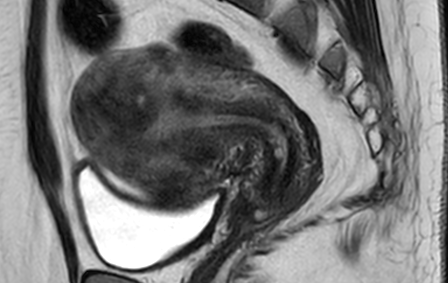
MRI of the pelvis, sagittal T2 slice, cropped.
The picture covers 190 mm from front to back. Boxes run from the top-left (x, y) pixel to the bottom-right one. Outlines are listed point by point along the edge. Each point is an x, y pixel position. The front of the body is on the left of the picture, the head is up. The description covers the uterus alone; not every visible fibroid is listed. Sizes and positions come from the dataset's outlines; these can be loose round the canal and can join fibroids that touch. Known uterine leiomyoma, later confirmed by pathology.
The slice passes through the endometrial canal. Five myomas are recorded on this image. Myoma 1: 31 x 27 mm, submucosal, at the posterior fundus, T2 hypointense to the myometrium. Myoma 2: 28 x 15 mm, in the anterior body. Myoma 3: 16 x 10 mm, intramural, in the anterior body, T2 hypointense to the myometrium. Myoma 4: 17 x 9 mm, intramural/subserosal, high in the posterior body, near the fundus, T2 isointense to the myometrium. Myoma 5: 13 x 8 mm, submucosal, in the posterior body, T2 hypointense to the myometrium. A 7 mm nabothian cyst is seen.
[{"name": "uterus", "at": "box (72, 46) to (320, 221)"}, {"name": "endometrial and endocervical canal", "at": "outline 165,109 172,111 180,109 182,112 206,111 251,116 264,121 274,120 279,123 287,136 287,166 278,187 272,189 281,161 259,131 244,125 186,127 165,138 151,139 145,133 159,117 159,111"}, {"name": "myoma 1", "at": "box (92, 70) to (158, 143)"}, {"name": "myoma 2", "at": "box (145, 173) to (209, 207)"}, {"name": "myoma 3", "at": "box (184, 144) to (222, 166)"}, {"name": "myoma 4", "at": "box (146, 48) to (181, 71)"}, {"name": "myoma 5", "at": "box (173, 91) to (201, 111)"}, {"name": "nabothian cyst", "at": "box (254, 209) to (266, 221)"}]